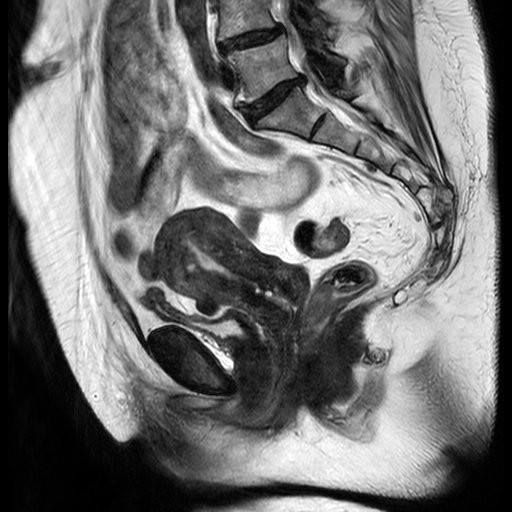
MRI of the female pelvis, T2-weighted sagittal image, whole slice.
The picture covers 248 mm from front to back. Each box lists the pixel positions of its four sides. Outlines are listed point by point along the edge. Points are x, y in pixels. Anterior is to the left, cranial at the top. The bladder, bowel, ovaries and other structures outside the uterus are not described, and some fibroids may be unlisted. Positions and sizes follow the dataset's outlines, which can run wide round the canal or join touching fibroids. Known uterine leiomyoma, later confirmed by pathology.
The slice passes through the endometrial and endocervical canals. Anteverted uterus. A 12 x 10 mm intramural/subserosal myoma is seen low in the anterior body, near the isthmus. The distance from it to the endometrium is 12 mm. On T2 it is hypointense relative to the myometrium. The endometrium is about 6 mm thick on this image. At least two nabothian cysts are seen, the largest 4 mm.
The uterus with any fibroids lies at outline (203, 207) (223, 214) (263, 254) (303, 267) (307, 290) (295, 310) (287, 313) (289, 321) (278, 337) (266, 336) (238, 308) (222, 305) (215, 315) (207, 316) (196, 308) (193, 298) (162, 279) (155, 261) (156, 236) (171, 217).
The endometrial and endocervical canal is seen at outline (189, 242) (238, 277) (257, 284) (265, 295) (271, 296) (272, 292) (278, 297) (287, 300) (294, 305) (295, 310) (286, 310) (274, 300) (262, 295) (258, 287) (254, 288) (242, 283) (233, 276) (226, 276) (217, 268) (204, 269).
Myoma: outline (202, 296) (211, 297) (218, 303) (219, 309) (215, 315) (207, 316) (196, 308) (195, 304).
Nabothian cyst 1: box left=265, top=291, right=271, bottom=295.
Nabothian cyst 2 lies at box left=255, top=288, right=258, bottom=292.